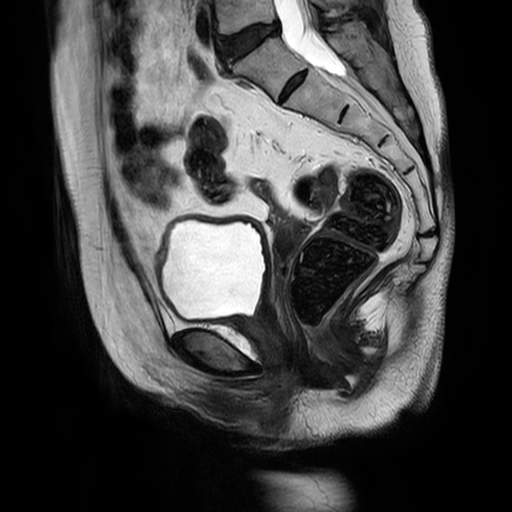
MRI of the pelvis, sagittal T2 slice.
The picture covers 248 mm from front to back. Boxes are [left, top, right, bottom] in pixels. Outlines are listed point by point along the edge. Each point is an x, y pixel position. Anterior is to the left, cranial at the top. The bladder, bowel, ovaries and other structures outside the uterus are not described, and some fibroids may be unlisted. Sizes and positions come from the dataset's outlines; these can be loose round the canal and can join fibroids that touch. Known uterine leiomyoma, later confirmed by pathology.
This image runs through the myometrium beside the endometrial canal.
[{"name": "whole uterus", "at": "outline 252,183 264,184 285,214 306,225 307,236 286,260 280,259 274,246 274,232 268,223 270,203 253,192"}]